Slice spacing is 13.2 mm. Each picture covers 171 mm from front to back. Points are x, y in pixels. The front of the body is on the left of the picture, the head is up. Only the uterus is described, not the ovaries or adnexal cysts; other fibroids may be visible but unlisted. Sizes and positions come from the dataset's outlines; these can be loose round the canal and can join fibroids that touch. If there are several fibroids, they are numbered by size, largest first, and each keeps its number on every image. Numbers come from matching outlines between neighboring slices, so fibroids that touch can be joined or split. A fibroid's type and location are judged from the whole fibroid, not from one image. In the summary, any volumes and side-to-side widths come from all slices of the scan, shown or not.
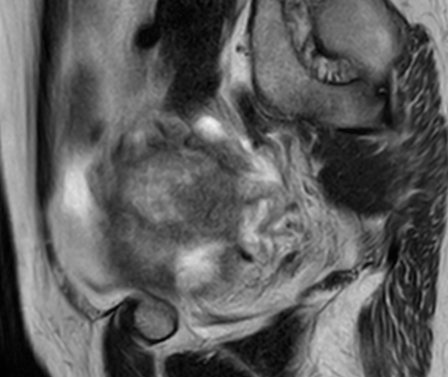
Pelvic MRI: 8 sagittal T2-weighted images, ordered from the patient's left to right.
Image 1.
The plane lies through the left lateral part of the uterus, away from the endometrium. Two leiomyomas are recorded on this image. Leiomyoma 1 at (147, 185): 36 x 28 mm. Leiomyoma 2 at (198, 262): 24 x 17 mm, intramural, in the left lateral body.
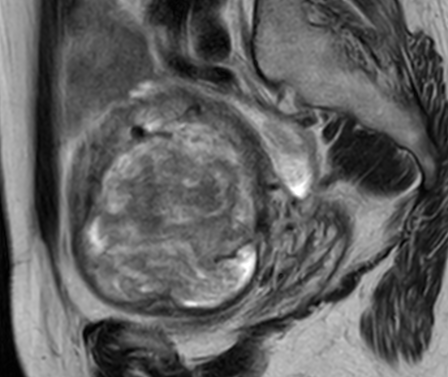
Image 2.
The plane lies through the left lateral part of the uterus, away from the endometrium. At least one leiomyoma is seen. Leiomyoma 1 at (175, 218): 78 x 70 mm, intramural/subserosal.
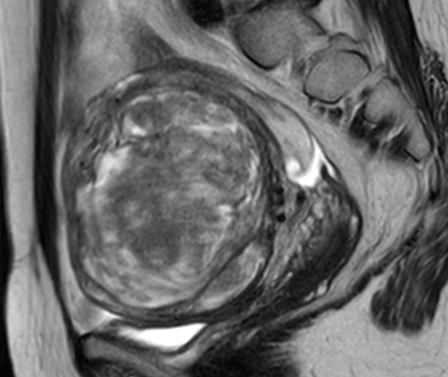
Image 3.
The plane lies through the left lateral part of the uterus. One leiomyoma is recorded on this image. Leiomyoma 1 at (176, 220): 91 x 79 mm, intramural/subserosal, heterogeneous T2 signal.
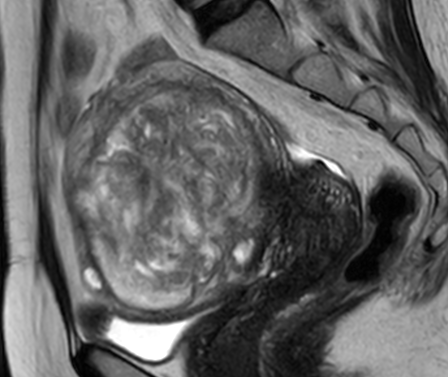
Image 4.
The slice passes through the left lateral part of the uterus, away from the endometrium. Two leiomyomas are recorded on this image. Leiomyoma 1 at (171, 211): 88 x 76 mm, intramural/subserosal, heterogeneous T2 signal. Leiomyoma 3 at (94, 318): 15 x 15 mm, subserosal.
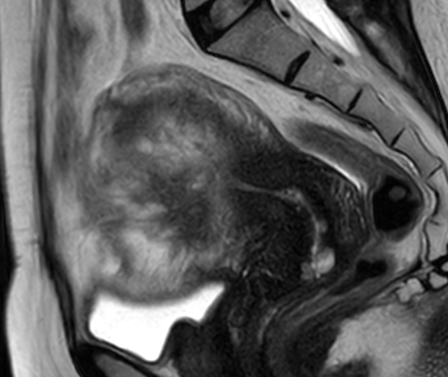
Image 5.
Level: through the endometrial and endocervical canals. One leiomyoma is recorded on this image. Leiomyoma 1 at (164, 173): 74 x 63 mm, intramural/subserosal, heterogeneous T2 signal. There are nabothian cysts, up to 10 mm.
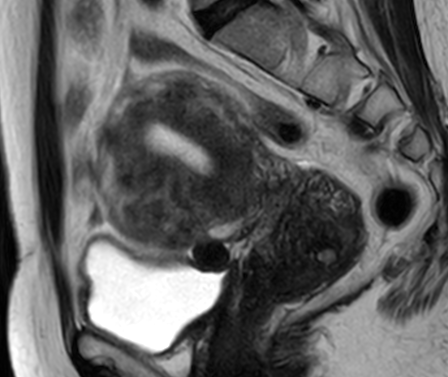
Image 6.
The plane lies through the body of the uterus and its endometrium. At least two leiomyomas are seen. Leiomyoma 4 at (208, 255): 14 x 12 mm, intramural/subserosal, in the anterior uterine body, T2 hypointense to the myometrium. Leiomyoma 5 at (181, 90): 12 x 8 mm, intramural/subserosal, in the posterior fundus. The endometrium is about 9 mm thick on this image. There is a nabothian cyst of 7 mm.
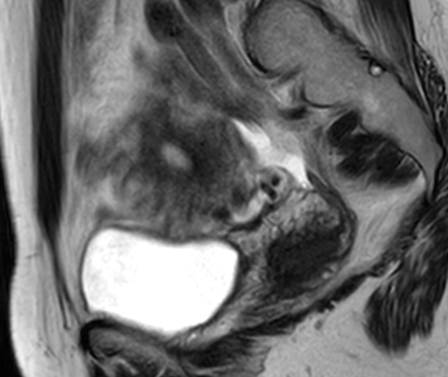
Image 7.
The plane lies through the endometrial canal.
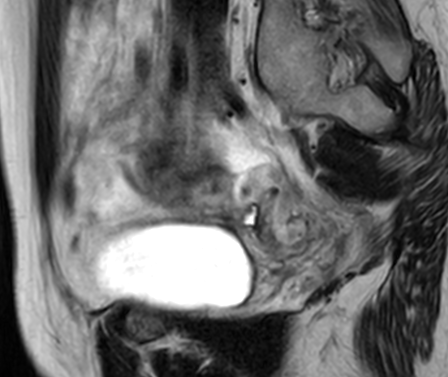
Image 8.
The plane lies through the right lateral part of the uterus.
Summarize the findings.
With any fibroids the uterus measures about 116 x 88 x 106 mm (two sagittal diameters x width) and 500 mL. At least five leiomyomas are recorded. Leiomyoma 1, the largest (image 3): 91 x 79 x 59 mm, intramural/subserosal, heterogeneous T2 signal. Leiomyoma 2 (image 1): 24 x 17 mm, intramural, in the left lateral uterine body. Leiomyoma 3 (image 4): 15 x 15 mm, subserosal. Total leiomyoma volume is about 236 mL. Nabothian cysts measure up to 10 mm. The diagnosis of leiomyoma was confirmed by pathology.